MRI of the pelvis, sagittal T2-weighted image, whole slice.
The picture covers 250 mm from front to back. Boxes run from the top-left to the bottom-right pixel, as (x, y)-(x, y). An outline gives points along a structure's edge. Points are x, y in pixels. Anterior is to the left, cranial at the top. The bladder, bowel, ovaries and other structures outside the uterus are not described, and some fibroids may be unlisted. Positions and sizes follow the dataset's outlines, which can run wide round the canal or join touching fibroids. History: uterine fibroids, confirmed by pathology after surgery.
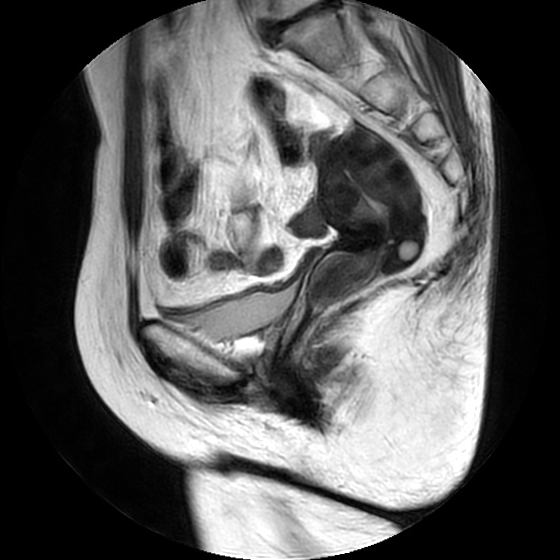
The slice passes through the endometrial and endocervical canals. At least three myomas are seen. Myoma 1: 20 x 10 mm, T2 isointense to the myometrium. Myoma 2: 15 x 12 mm, T2 isointense to the myometrium. Myoma 3: 17 x 10 mm, intramural, reaching the serosa. There are nabothian cysts, up to 10 mm.
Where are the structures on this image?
The whole uterus is seen at box (318, 133)-(426, 273).
The endometrial and endocervical canal is seen at outline (344, 170) (346, 170) (349, 173) (350, 177) (360, 187) (363, 192) (373, 200) (385, 205) (387, 208) (388, 240) (387, 241) (387, 256) (385, 262) (377, 252) (385, 236) (386, 223) (384, 217) (365, 200) (361, 194) (360, 189) (351, 180) (347, 178) (344, 173).
Myoma 1: box (364, 159)-(405, 187).
Myoma 2: box (331, 184)-(357, 214).
Myoma 3 lies at box (357, 141)-(394, 164).
Nabothian cyst 1 is seen at box (399, 241)-(417, 259).
Nabothian cyst 2 occupies box (388, 240)-(393, 243).